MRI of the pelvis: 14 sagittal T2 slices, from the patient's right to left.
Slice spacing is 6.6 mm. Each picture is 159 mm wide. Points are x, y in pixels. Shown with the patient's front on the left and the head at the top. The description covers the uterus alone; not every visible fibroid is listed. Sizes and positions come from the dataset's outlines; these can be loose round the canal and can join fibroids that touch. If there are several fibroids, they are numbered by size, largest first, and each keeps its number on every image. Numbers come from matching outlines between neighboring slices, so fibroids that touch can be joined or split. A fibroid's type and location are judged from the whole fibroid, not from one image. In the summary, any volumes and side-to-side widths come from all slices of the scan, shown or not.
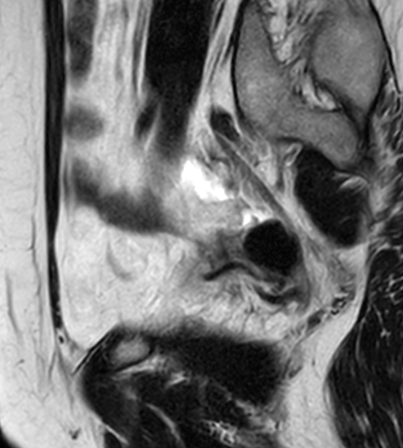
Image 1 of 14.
The plane lies through fibroid tissue at the edge of the uterus. One fibroid is recorded on this image. Fibroid 5 at (269, 245): 24 x 20 mm, in the right lateral uterine body, T2 hypointense to the myometrium.
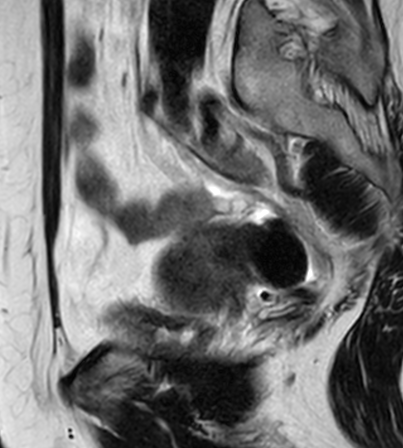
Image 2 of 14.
This image runs through the right lateral part of the uterus, away from the endometrium. One fibroid is recorded on this image. Fibroid 5 at (276, 256): 27 x 24 mm, in the right lateral body, T2 hypointense to the myometrium.
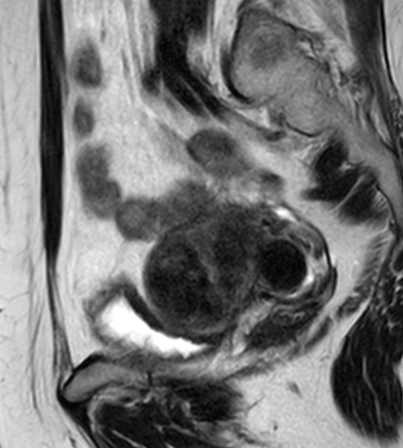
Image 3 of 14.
The slice passes through the right lateral part of the uterus. At least two fibroids are seen. Fibroid 2 at (198, 276): 42 x 38 mm, intramural/subserosal, in the anterior uterine body, heterogeneous T2 signal. Fibroid 5 at (283, 267): 22 x 18 mm, in the right lateral body, T2 hypointense to the myometrium. This slice cuts fibroid 2 off-center.
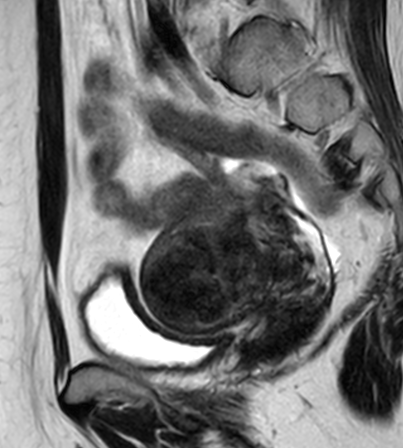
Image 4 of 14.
This image runs through the right lateral part of the uterus. One fibroid is recorded on this image. Fibroid 2 at (209, 265): 63 x 46 mm, intramural/subserosal, in the anterior body, heterogeneous T2 signal.
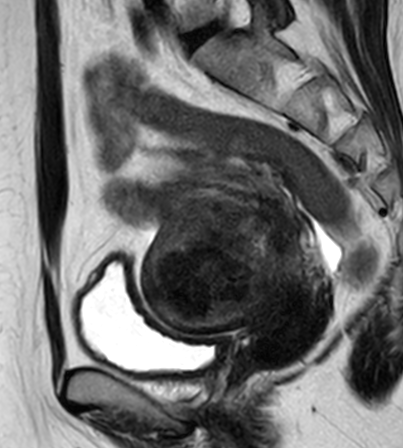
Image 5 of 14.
The plane lies through the myometrium beside the endometrial canal. At least one fibroid is seen. Fibroid 2 at (215, 260): 59 x 48 mm, intramural/subserosal, in the anterior body, heterogeneous T2 signal.
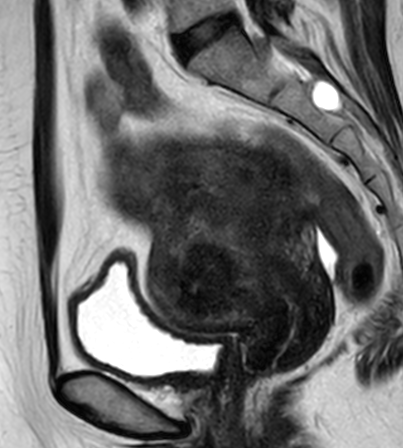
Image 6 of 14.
This image runs through the endocervical canal, with the endometrium out of plane. This slice shows at least three fibroids. Fibroid 2 at (204, 279): 47 x 35 mm, intramural/subserosal, in the anterior uterine body, heterogeneous T2 signal. Fibroid 3 at (212, 186): 50 x 29 mm, in the anterior body and fundus, T2 isointense to the myometrium. Fibroid 12 at (308, 212): 8 x 6 mm, intramural, in the posterior fundus.
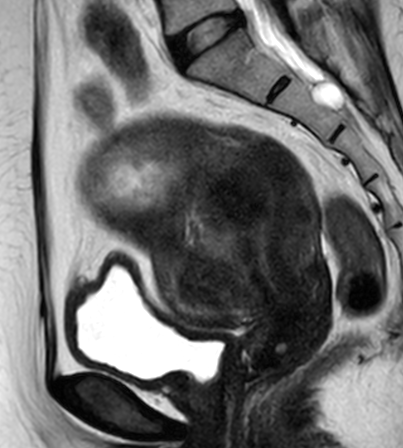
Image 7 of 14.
The slice passes through the endometrial canal. At least five fibroids are seen. Fibroid 1 at (134, 182): 47 x 34 mm, intramural/subserosal, heterogeneous T2 signal. Fibroid 2 at (202, 280): 38 x 22 mm, in the anterior body. Fibroid 3 at (235, 199): 30 x 28 mm, in the anterior body and fundus. Fibroid 12 at (302, 213): 9 x 8 mm, intramural, at the posterior fundus. Fibroid 13 at (315, 271): 9 x 6 mm, intramural/subserosal, at the posterior isthmus. There is a nabothian cyst of 5 mm.
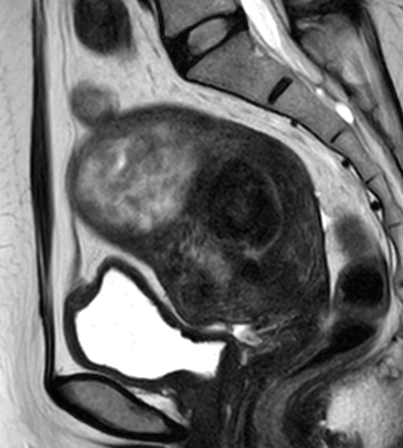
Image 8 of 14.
This image runs through the myometrium, with the endometrium out of plane. This slice shows at least four fibroids. Fibroid 1 at (144, 182): 56 x 43 mm, intramural/subserosal. Fibroid 2 at (199, 290): 18 x 17 mm, in the anterior uterine body. Fibroid 3 at (240, 204): 38 x 30 mm, in the anterior body and fundus. Fibroid 11 at (249, 274): 10 x 7 mm, intramural, in the anterior uterine body, T2 hypointense to the myometrium.
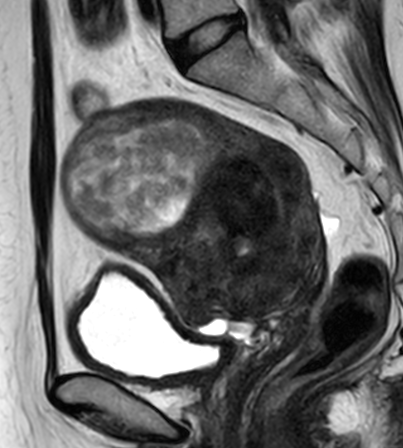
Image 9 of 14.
Level: through the left lateral part of the uterus. This slice shows at least four fibroids. Fibroid 1 at (141, 182): 58 x 46 mm, intramural/subserosal, heterogeneous T2 signal. Fibroid 2 at (197, 276): 32 x 20 mm, in the anterior uterine body. Fibroid 3 at (245, 201): 38 x 26 mm, in the anterior body and fundus. Fibroid 6 at (261, 290): 26 x 13 mm, intramural, in the left lateral body just above the isthmus, T2 isointense to the myometrium.
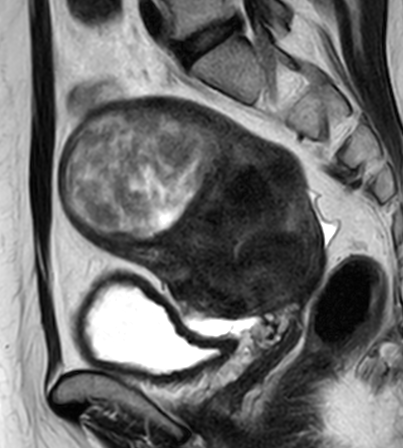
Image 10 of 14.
The slice passes through the left lateral part of the uterus, away from the endometrium. Four fibroids are recorded on this image. Fibroid 1 at (134, 172): 65 x 52 mm, intramural/subserosal, heterogeneous T2 signal. Fibroid 3 at (244, 186): 18 x 16 mm, in the anterior body and fundus. Fibroid 4 at (269, 260): 29 x 28 mm, intramural, in the left lateral body, T2 isointense to the myometrium. Fibroid 9 at (283, 173): 13 x 11 mm, intramural/subserosal, in the fundus, T2 hypointense to the myometrium.
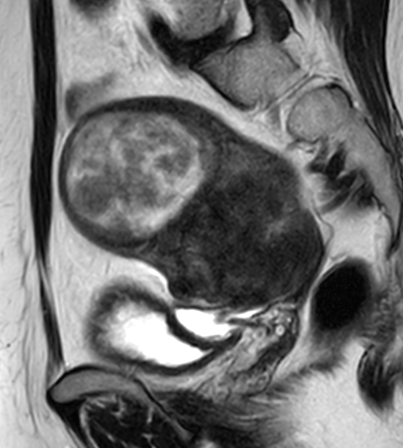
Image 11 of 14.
Level: through the left lateral part of the uterus, away from the endometrium. At least three fibroids are seen. Fibroid 1 at (130, 175): 62 x 53 mm, intramural/subserosal, heterogeneous T2 signal. Fibroid 3 at (259, 198): 25 x 21 mm, in the anterior body and fundus, T2 isointense to the myometrium. Fibroid 10 at (183, 286): 13 x 10 mm, intramural/subserosal, in the anterior uterine body, T2 hypointense to the myometrium.
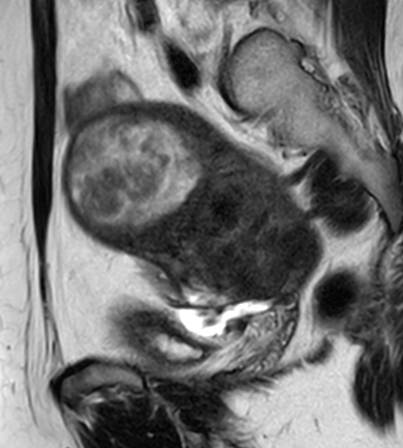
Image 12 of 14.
This image runs through the left lateral part of the uterus. Three fibroids are recorded on this image. Fibroid 1 at (125, 172): 54 x 46 mm, intramural/subserosal, heterogeneous T2 signal. Fibroid 7 at (225, 204): 18 x 16 mm, intramural, in the left lateral fundus, T2 hypointense to the myometrium. Fibroid 8 at (295, 244): 18 x 13 mm, intramural, in the left lateral body, T2 hypointense to the myometrium.
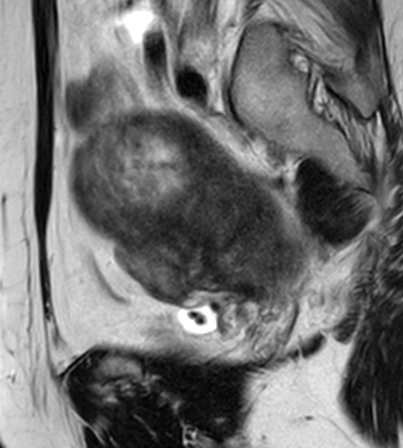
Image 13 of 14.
The slice passes through the left lateral part of the uterus. One fibroid is recorded on this image. Fibroid 1 at (133, 175): 49 x 44 mm, intramural/subserosal, heterogeneous T2 signal.
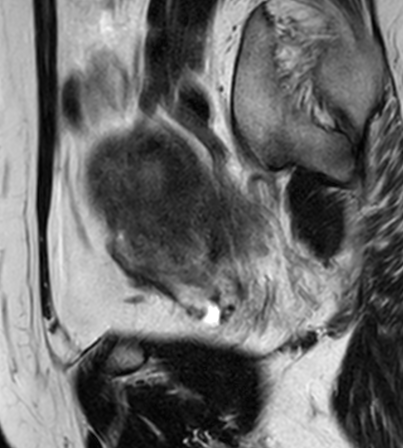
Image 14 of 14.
The slice passes through the left lateral part of the uterus.
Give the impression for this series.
At least 13 fibroids are recorded. Fibroid 1, the largest (image 11): 62 x 53 x 46 mm, intramural/subserosal, heterogeneous T2 signal. Fibroid 2 (image 5): 59 x 48 x 46 mm, intramural/subserosal, in the anterior uterine body, heterogeneous T2 signal. Fibroid 3 (image 6): 50 x 29 x 40 mm, in the anterior body and fundus, T2 isointense to the myometrium. Total fibroid volume is about 178 mL. One nabothian cyst of 5 mm. Pathology after surgery confirmed uterine fibroids.